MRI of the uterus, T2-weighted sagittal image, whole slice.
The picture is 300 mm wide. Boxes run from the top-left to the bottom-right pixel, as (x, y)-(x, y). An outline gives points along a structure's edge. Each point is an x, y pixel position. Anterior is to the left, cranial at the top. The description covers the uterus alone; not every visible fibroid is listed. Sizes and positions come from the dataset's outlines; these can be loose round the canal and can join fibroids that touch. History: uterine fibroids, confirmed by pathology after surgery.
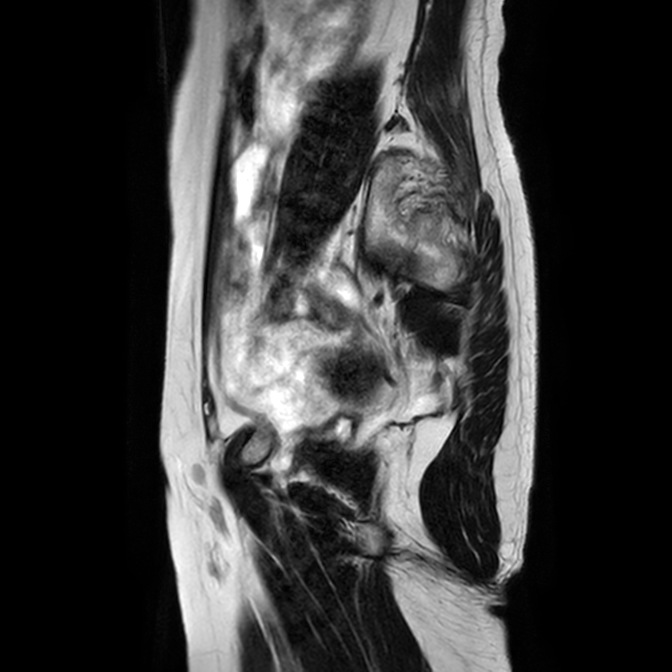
This image runs through fibroid tissue at the edge of the uterus. A 3.0 x 2.8 cm fibroid is seen. It has heterogeneous T2 signal.
Fibroid: outline (345, 343) (371, 344) (378, 348) (386, 359) (382, 384) (378, 391) (368, 398) (340, 398) (324, 384) (323, 368) (327, 355) (337, 345).